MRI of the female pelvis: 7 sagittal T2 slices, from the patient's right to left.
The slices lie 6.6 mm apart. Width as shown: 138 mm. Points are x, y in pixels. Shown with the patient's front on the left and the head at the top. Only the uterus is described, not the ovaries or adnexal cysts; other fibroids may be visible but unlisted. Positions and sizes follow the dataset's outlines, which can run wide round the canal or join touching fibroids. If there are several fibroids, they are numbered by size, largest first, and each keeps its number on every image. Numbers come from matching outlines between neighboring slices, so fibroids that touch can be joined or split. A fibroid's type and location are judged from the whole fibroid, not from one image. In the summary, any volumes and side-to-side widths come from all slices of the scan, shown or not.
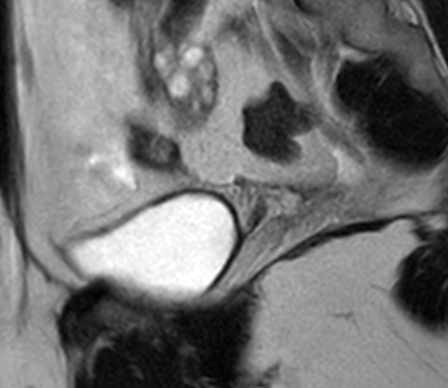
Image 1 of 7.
This image runs through the right lateral part of the uterus. Points: myometrium (148, 145).
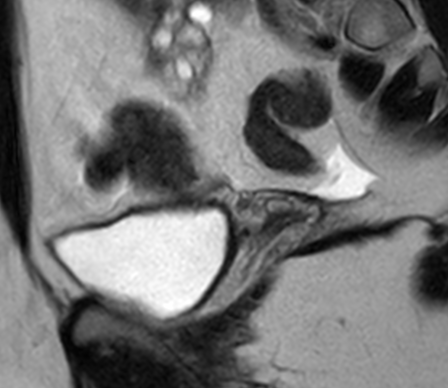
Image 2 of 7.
The plane lies through the right lateral part of the uterus. An 11 x 8 mm myoma is seen in the anterior body. It is hypointense to the myometrium on T2. Points: myometrium (159, 155), myoma (105, 166).
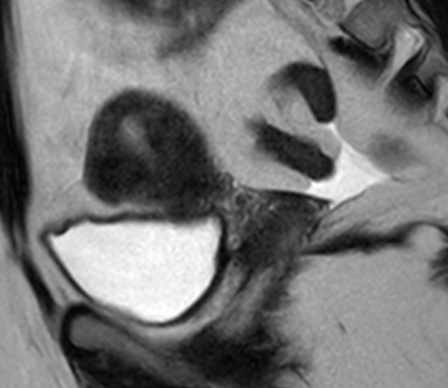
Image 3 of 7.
The plane lies through the body of the uterus and its endometrium. There is a 13 x 10 mm myoma in the anterior body. It is T2 hypointense to the myometrium. Points: myometrium (187, 172), endometrial canal (134, 134), myoma (116, 174).
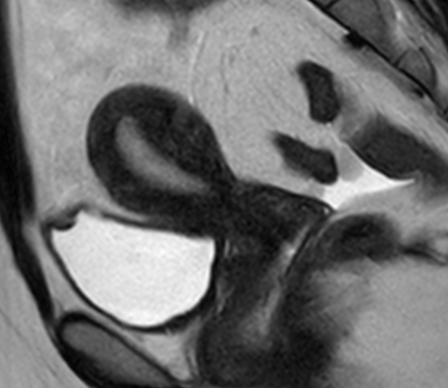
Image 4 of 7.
This image runs through the endometrial canal. Points: cervical stroma (267, 224), endometrial canal (150, 166).
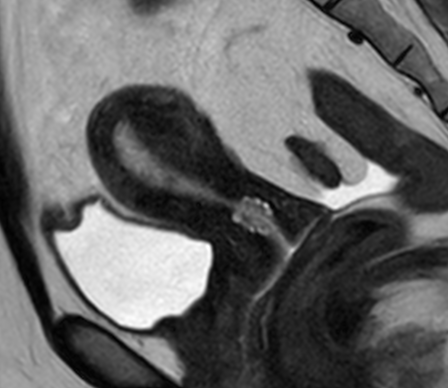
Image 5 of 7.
This image runs through the endometrial and endocervical canals. The uterus is 78 x 45 mm on this image. Points: myometrium (171, 126), endocervical canal (253, 214).
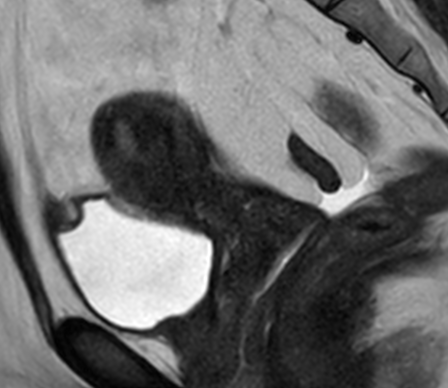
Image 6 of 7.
This image runs through the body of the uterus and its endometrium. Points: myometrium (169, 171), endometrial canal (124, 138).
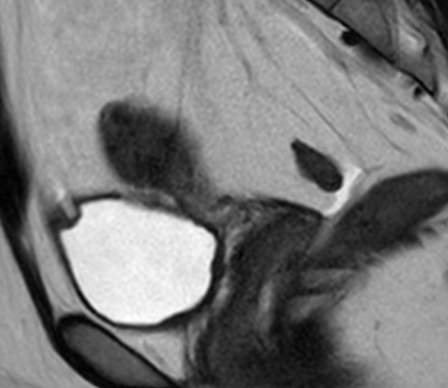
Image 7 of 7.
The plane lies through the left lateral part of the uterus, away from the endometrium. Points: myometrium (147, 150).
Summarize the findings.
- Anteverted uterus.
- Uterine size with any fibroids: about 78 x 45 x 46 mm, 60 mL.
- A single myoma is recorded.
- The myoma (image 3): 13 x 10 mm, in the anterior uterine body, T2 hypointense to the myometrium.
- Pathology after surgery confirmed uterine fibroids.